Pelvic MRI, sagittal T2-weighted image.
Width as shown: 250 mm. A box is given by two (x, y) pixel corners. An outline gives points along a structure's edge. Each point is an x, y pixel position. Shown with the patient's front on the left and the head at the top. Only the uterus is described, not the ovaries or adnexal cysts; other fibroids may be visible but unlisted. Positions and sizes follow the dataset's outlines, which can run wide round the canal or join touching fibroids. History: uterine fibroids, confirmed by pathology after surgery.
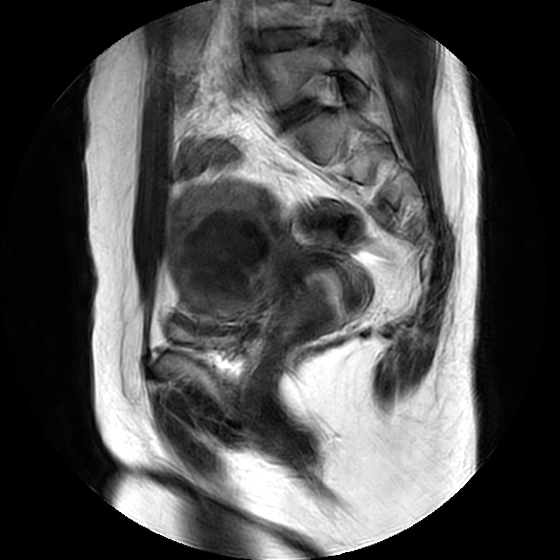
Level: through the cervix and its canal but beside the endometrium. Three fibroids are recorded on this image. Fibroid 1 at (227, 248): 43 x 39 mm, T2 hypointense to the myometrium. Fibroid 2 at (264, 201): 10 x 5 mm, intramural/subserosal. Fibroid 3 at (277, 231): 8 x 5 mm, intramural.